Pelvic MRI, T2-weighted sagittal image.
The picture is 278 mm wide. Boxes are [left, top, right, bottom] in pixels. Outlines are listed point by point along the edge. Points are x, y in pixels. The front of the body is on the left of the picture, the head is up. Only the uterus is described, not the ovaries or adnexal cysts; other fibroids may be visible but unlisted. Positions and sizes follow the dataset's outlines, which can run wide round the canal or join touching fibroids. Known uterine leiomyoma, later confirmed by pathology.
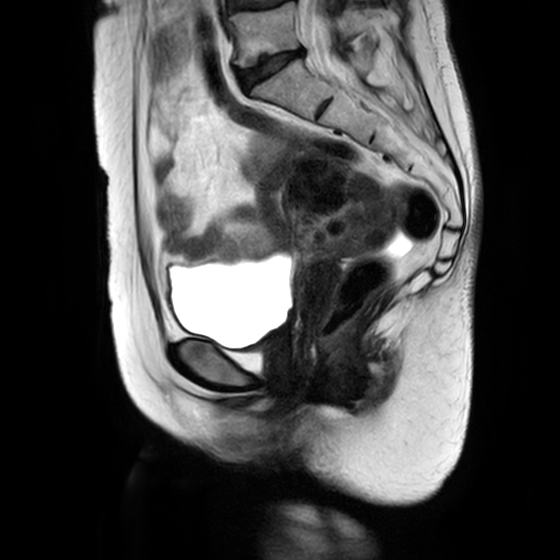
This image runs through the lateral part of the uterus. This slice shows at least four fibroids. Fibroid 1: 46 x 29 mm, intramural/subserosal, T2 hypointense to the myometrium. Fibroid 2: 11 x 8 mm, intramural/subserosal, T2 hypointense to the myometrium. Fibroid 3: 10 x 8 mm, intramural, T2 hypointense to the myometrium. Fibroid 4: 6 x 5 mm, intramural. Fibroid 1 lies mostly within the myometrium and has a subserosal part.
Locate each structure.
The whole uterus is seen at outline 314,159 347,165 373,178 396,201 399,218 396,232 382,246 346,256 335,265 326,308 318,321 308,322 299,306 301,257 289,238 290,215 284,195 294,168.
Fibroid 1 is seen at outline 314,159 326,160 342,167 347,173 349,183 358,173 368,175 376,181 377,192 364,200 355,201 347,189 342,205 325,214 288,206 287,184 294,168 301,162.
Fibroid 2 occupies box [364, 230, 384, 247].
Fibroid 3: box [327, 221, 344, 235].
Fibroid 4 occupies box [314, 232, 323, 241].